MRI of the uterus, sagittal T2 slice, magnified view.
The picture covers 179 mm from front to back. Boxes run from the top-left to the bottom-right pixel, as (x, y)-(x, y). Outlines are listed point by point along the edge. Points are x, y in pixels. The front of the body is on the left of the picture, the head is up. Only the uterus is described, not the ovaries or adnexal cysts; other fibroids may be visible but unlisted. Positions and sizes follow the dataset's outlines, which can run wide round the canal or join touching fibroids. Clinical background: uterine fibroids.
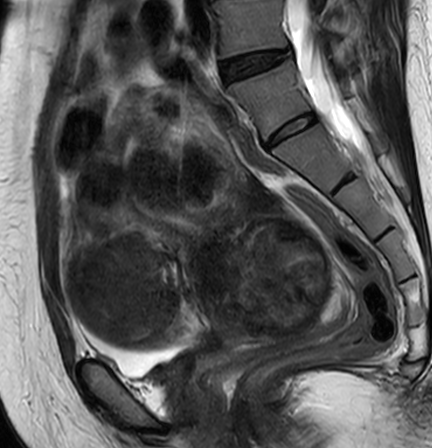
Findings: Level: through the endometrial canal. At least five fibroids are seen. Fibroid 1 at (256, 277): 63 x 53 mm. Fibroid 2 at (125, 289): 55 x 47 mm, intramural/subserosal, in the anterior body, T2 hypointense to the myometrium. Fibroid 3 at (158, 182): 40 x 32 mm, in the posterior body, T2 hypointense to the myometrium. Fibroid 4 at (99, 184): 22 x 19 mm, high in the anterior body, near the fundus, T2 hypointense to the myometrium. Fibroid 5 at (164, 106): 13 x 10 mm, in the posterior fundus, T2 hypointense to the myometrium.
Impression: Uterine fibroids; the largest on this image measures 63 x 53 mm.